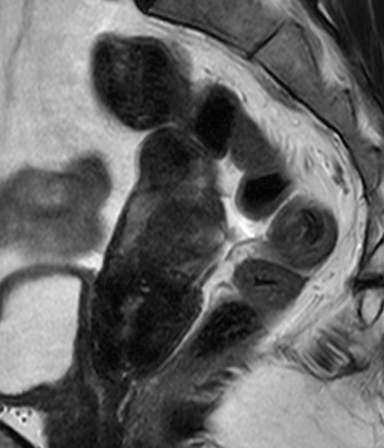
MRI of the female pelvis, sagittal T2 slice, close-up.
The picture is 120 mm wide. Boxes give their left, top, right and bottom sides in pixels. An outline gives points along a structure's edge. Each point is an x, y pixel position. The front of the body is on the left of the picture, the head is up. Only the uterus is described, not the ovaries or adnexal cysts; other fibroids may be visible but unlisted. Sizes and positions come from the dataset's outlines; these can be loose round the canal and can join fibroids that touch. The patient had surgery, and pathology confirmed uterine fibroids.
This image runs through the endocervical canal, with the endometrium out of plane. There is a 17 x 16 mm intramural/subserosal fibroid at (165, 158). It lies mostly within the myometrium and has a subserosal part. It is hypointense to the myometrium on T2.